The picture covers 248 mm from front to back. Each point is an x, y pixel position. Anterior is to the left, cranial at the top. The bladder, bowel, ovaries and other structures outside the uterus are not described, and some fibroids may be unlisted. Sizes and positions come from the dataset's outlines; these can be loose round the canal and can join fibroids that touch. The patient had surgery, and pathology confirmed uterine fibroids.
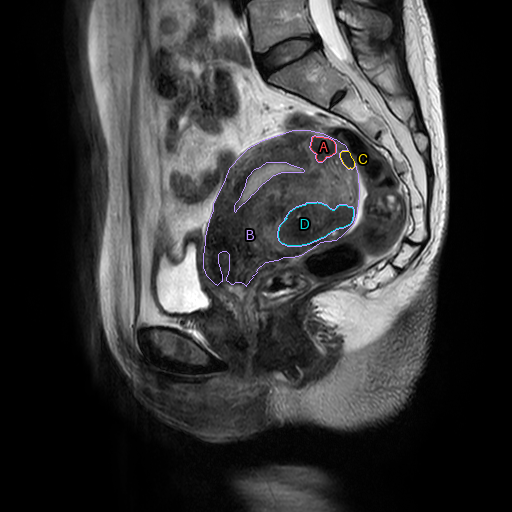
MRI of the female pelvis, T2-weighted sagittal image, with some structures outlined and lettered.
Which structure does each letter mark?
A: fibroid 2
B: myometrium and cervical stroma
C: fibroid 3
D: fibroid 1
The plane lies through the endometrial and endocervical canals. The uterus lies retroverted. Size of the uterus in this plane: 93 x 63 mm, fibroids included. Three fibroids are recorded on this image. Fibroid 1 at (305, 224): 39 x 19 mm, intramural, in the posterior body, T2 hypointense to the myometrium. Fibroid 2 at (324, 147): 14 x 13 mm, intramural, at the anterior fundus, T2 hypointense to the myometrium. Fibroid 3 at (348, 161): 10 x 6 mm, intramural/subserosal, at the fundus. Endometrial thickness is about 7 mm here.